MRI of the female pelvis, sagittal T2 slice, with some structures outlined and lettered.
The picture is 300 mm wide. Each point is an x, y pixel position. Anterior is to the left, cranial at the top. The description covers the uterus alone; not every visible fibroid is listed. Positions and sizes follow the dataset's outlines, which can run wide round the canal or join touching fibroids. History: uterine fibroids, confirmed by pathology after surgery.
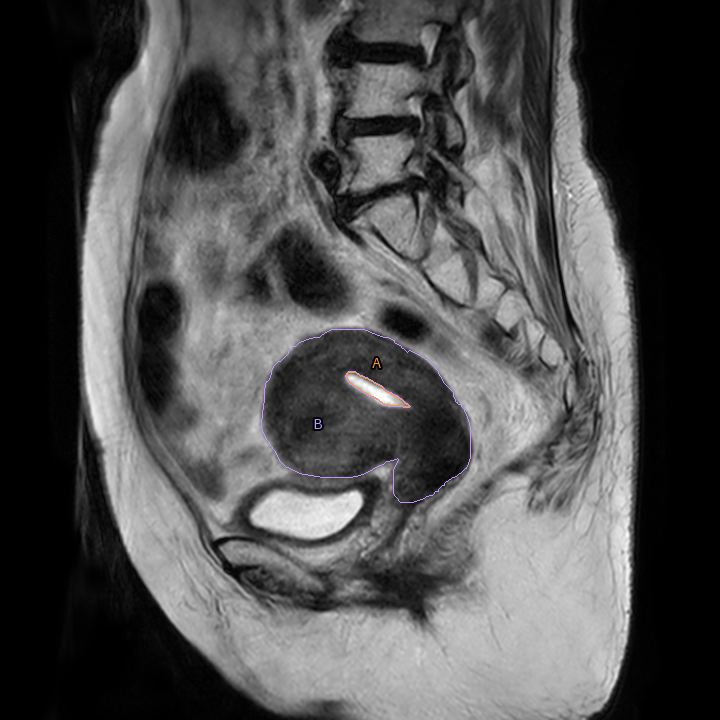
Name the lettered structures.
A: uterine canal
B: myometrium
The plane lies through the uterine canal.